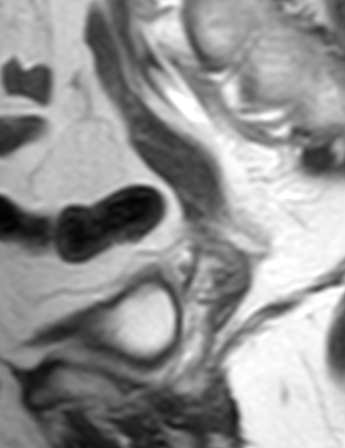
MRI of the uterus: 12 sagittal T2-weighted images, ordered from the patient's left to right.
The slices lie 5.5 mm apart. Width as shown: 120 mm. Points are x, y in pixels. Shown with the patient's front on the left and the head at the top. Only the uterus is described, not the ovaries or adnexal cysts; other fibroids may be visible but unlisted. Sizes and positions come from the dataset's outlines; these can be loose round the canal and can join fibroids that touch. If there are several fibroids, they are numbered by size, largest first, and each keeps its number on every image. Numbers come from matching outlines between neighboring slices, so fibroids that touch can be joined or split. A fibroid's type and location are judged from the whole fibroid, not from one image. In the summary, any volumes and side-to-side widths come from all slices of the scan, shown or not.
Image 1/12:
The slice passes through the left lateral part of the uterus, away from the endometrium. Points: myometrium (174, 156).
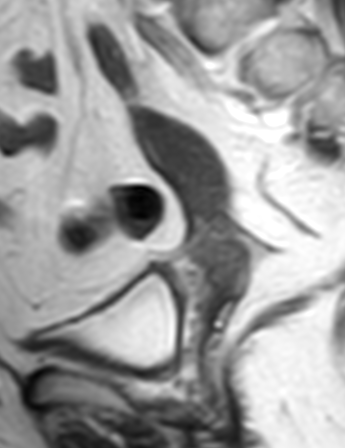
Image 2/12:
The plane lies through the edge of the endometrial canal. Points: myometrium (194, 169), endometrium (154, 156).
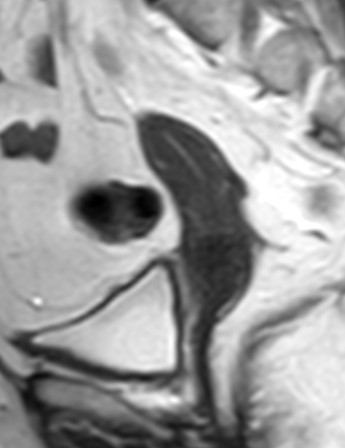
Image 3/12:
The plane lies through the endometrial canal. Points: cervical stroma (217, 248), endometrium (172, 140).
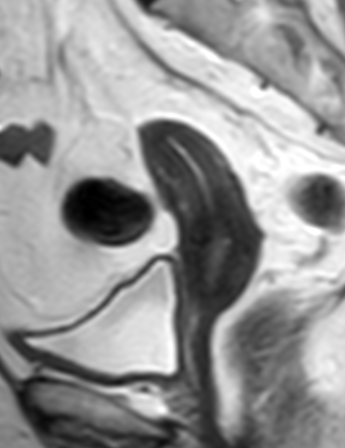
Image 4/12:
The plane lies through the endometrial and endocervical canals. Points: myometrium (176, 183), endocervical canal (217, 248).
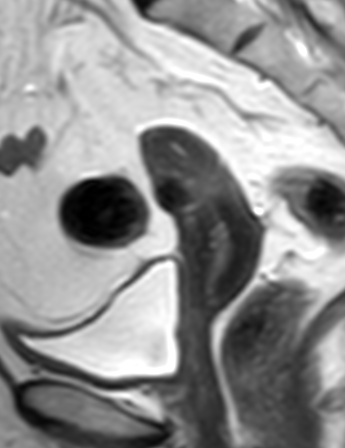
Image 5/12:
The plane lies through the endocervical canal and the edge of the endometrial canal. One fibroid is recorded on this image. Fibroid 2: 1.2 x 1.1 cm, intramural/subserosal, in the anterior uterine body, T2 hypointense to the myometrium. Points: myometrium (203, 172), endocervical canal (219, 237), endometrium (176, 147), fibroid 2 (169, 194).
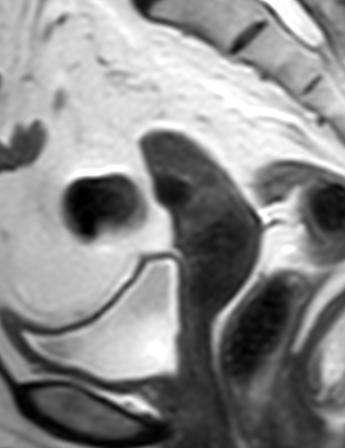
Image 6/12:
The slice passes through the myometrium beside the endometrial canal. This slice shows at least two fibroids. Fibroid 1: 2.2 x 1.3 cm, intramural/subserosal, in the right lateral isthmus. Fibroid 2: 1.5 x 1.3 cm, intramural/subserosal, in the anterior uterine body. Both are hypointense to the myometrium on T2. This slice cuts fibroid 1 off-center. Points: cervical stroma (210, 280), fibroid 1 (226, 237), fibroid 2 (169, 190).
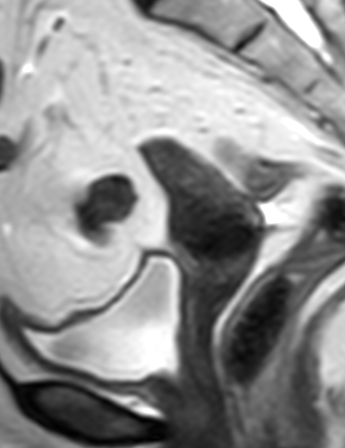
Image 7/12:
The slice passes through the right lateral part of the uterus. One fibroid is recorded on this image. Fibroid 1: 3.2 x 2.2 cm, intramural/subserosal, in the right lateral isthmus, T2 hypointense to the myometrium. Points: myometrium (176, 169), fibroid 1 (205, 230).
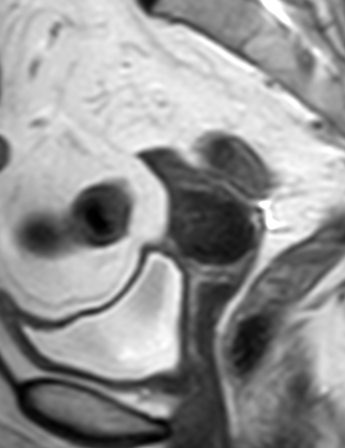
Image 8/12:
Level: through the right lateral part of the uterus, away from the endometrium. One fibroid is recorded on this image. Fibroid 1: 3.0 x 2.3 cm, intramural/subserosal, at the right lateral isthmus, T2 hypointense to the myometrium. Points: myometrium (178, 176), fibroid 1 (214, 230).
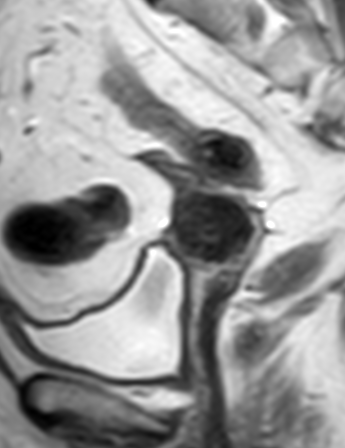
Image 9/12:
The plane lies through the right lateral part of the uterus. One fibroid is recorded on this image. Fibroid 1: 3.0 x 2.3 cm, intramural/subserosal, in the right lateral isthmus, T2 hypointense to the myometrium. Points: myometrium (185, 181), fibroid 1 (214, 228).
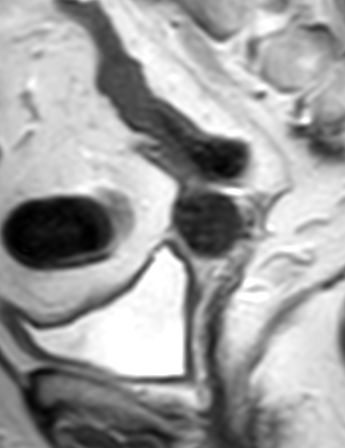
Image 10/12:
The slice passes through a fibroid, away from the endometrium. One fibroid is recorded on this image. Fibroid 1: 2.6 x 2.3 cm, intramural/subserosal, at the right lateral isthmus, T2 hypointense to the myometrium. Points: fibroid 1 (210, 223).
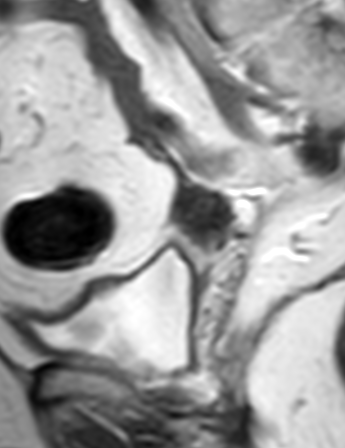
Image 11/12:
This image runs through a fibroid, away from the endometrium. One fibroid is recorded on this image. Fibroid 1: 2.0 x 1.4 cm, intramural/subserosal, at the right lateral isthmus. Points: fibroid 1 (199, 208).
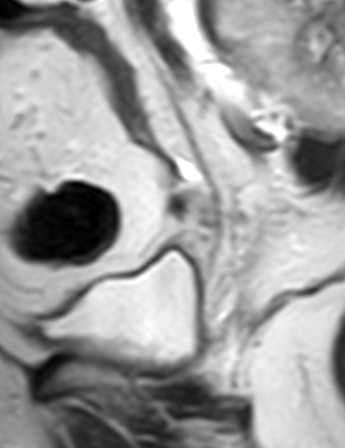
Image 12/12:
This image runs through a fibroid, away from the endometrium. One fibroid is recorded on this image. Fibroid 3: 8 x 6 mm, in the right lateral body just above the isthmus. Points: fibroid 3 (176, 203).
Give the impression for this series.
- Anteverted uterus.
- Uterine size with any fibroids: about 6.9 x 3.4 x 6.6 cm, 60 mL.
- At least three fibroids are recorded.
- Fibroid 1, the largest (image 9): 3.0 x 2.3 x 3.3 cm, intramural/subserosal, at the right lateral isthmus, T2 hypointense to the myometrium.
- Fibroid 2 (image 6): 1.5 x 1.3 cm, intramural/subserosal, in the anterior body, T2 hypointense to the myometrium.
- Fibroid 3 (image 12): 8 x 6 mm, low in the right lateral body, near the isthmus.
- Total fibroid volume is about 14 mL.
- The diagnosis of leiomyoma was confirmed by pathology.